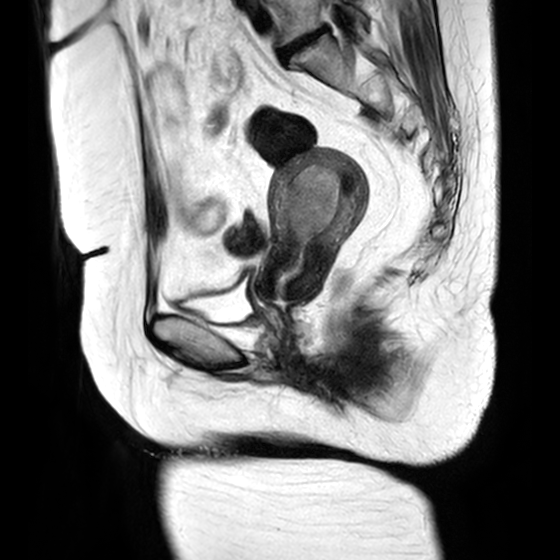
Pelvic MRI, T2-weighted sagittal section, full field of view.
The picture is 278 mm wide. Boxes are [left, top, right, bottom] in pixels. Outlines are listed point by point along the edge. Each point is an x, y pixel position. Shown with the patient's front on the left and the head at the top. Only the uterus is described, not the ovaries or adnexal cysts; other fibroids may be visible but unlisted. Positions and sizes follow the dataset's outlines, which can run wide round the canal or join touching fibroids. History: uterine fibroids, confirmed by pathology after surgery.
The slice passes along the endocervical canal and up the endometrial canal. There is a 13 x 7 mm fibroid in the posterior fundus. It is hypointense to the myometrium on T2.
[{"name": "uterus", "at": "box [257, 145, 368, 300]"}, {"name": "endometrial and endocervical canal", "at": "outline 311,164 319,164 337,172 339,177 337,207 328,223 314,234 305,246 303,269 287,284 286,300 274,300 276,278 293,259 297,245 297,237 290,227 288,217 287,187 299,171"}, {"name": "fibroid", "at": "box [341, 171, 355, 197]"}]